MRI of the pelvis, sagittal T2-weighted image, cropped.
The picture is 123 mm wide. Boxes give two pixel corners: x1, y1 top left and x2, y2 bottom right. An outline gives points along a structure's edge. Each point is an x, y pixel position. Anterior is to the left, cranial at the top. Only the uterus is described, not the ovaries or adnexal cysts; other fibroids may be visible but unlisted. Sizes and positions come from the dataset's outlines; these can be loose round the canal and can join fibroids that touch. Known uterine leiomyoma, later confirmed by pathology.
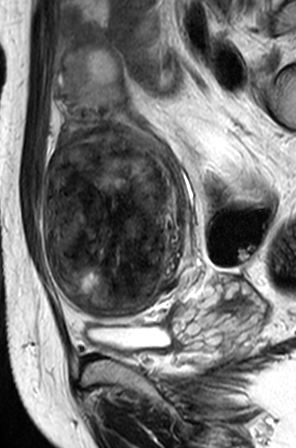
This image runs through the lateral part of the uterus. An intramural/subserosal myoma measures 75 x 62 mm. It is heterogeneous on T2, with areas of lower and higher signal.
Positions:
- Whole uterus: box x1=43 y1=102 x2=185 y2=316
- Myoma: box x1=43 y1=135 x2=174 y2=310